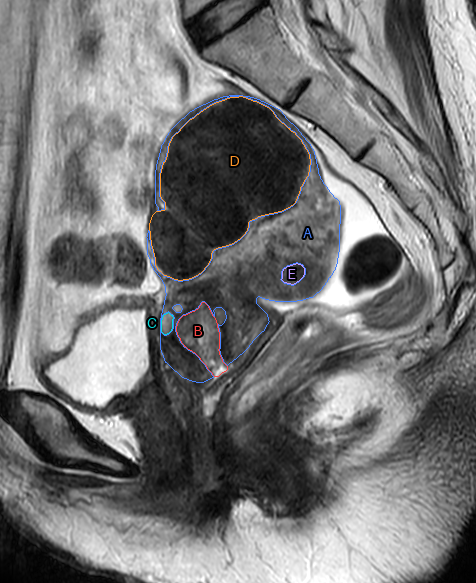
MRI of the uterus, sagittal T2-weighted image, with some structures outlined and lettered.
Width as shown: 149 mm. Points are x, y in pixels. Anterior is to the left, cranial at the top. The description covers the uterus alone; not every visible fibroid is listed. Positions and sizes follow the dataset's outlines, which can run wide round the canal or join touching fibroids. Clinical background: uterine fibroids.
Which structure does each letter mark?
A: myometrium and cervical stroma
B: endocervical canal
C: nabothian cyst
D: fibroid 1
E: fibroid 2
Level: through the endocervical canal, with the endometrium out of plane. Two fibroids are recorded on this image. Fibroid 1 at (235, 161): 6.2 x 4.4 cm, intramural/subserosal, T2 hypointense to the myometrium. Fibroid 2 at (292, 274): 8 x 6 mm. There are nabothian cysts, up to 7 mm.